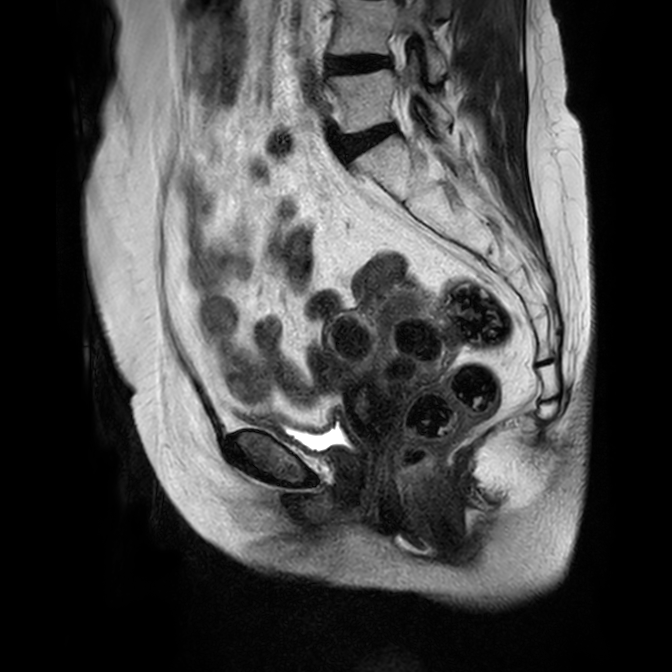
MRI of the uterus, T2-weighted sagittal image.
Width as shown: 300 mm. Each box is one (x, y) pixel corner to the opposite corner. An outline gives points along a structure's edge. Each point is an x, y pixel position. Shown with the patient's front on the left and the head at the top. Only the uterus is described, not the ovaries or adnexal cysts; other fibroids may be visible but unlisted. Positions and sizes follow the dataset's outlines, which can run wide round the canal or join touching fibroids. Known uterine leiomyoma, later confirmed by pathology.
This image runs through the cervix and its canal but beside the endometrium. This slice shows at least three leiomyomas. Leiomyoma 1: 25 x 17 mm, intramural. Leiomyoma 2: 22 x 18 mm, intramural. Leiomyoma 3: 15 x 12 mm, intramural. All are hypointense to the myometrium on T2.
The uterus is seen at box (322, 277) to (461, 444).
Endocervical canal: box (354, 387) to (372, 422).
Leiomyoma 1 is seen at box (395, 320) to (440, 360).
Leiomyoma 2 is seen at box (333, 316) to (371, 360).
Leiomyoma 3 lies at box (384, 359) to (414, 381).